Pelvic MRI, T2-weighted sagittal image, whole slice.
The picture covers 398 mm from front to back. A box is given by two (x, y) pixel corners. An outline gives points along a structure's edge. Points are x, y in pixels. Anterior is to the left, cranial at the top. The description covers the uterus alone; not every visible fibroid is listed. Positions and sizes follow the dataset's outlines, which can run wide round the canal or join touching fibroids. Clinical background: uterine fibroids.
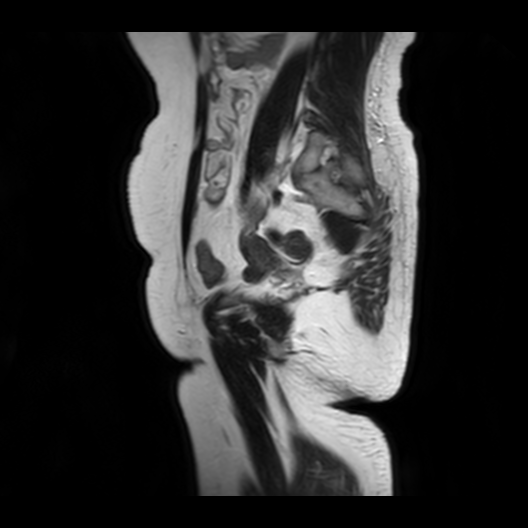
Findings: Level: through the lateral part of the uterus. A leiomyoma at (251, 273) measures 1.7 x 1.3 cm. It is T2 hypointense to the myometrium.
Impression: Uterine leiomyoma, 1.7 x 1.3 cm in this plane.